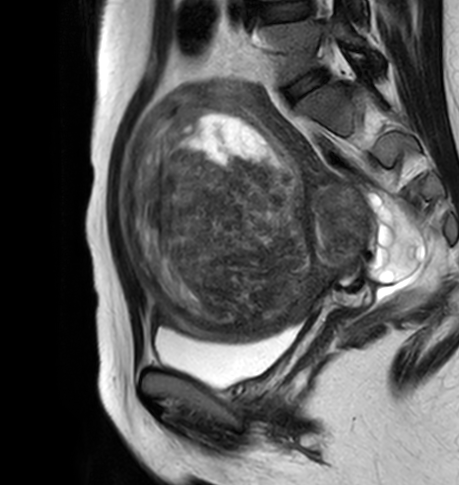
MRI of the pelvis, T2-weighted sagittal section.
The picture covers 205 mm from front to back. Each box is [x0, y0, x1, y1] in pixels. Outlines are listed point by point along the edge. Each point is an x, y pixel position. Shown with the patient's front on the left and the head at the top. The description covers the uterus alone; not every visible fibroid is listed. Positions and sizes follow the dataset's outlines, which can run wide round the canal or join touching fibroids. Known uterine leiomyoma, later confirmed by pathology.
The plane lies through the lateral part of the uterus, away from the endometrium. This slice shows at least two leiomyomas. Leiomyoma 1: 100 x 79 mm, heterogeneous T2 signal. Leiomyoma 2: 37 x 26 mm.
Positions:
- Whole uterus: outline 211,79 254,82 262,88 277,113 298,127 323,164 356,187 371,209 370,243 354,273 328,288 296,319 224,338 187,324 154,295 133,249 125,205 132,142 156,103 178,88
- Leiomyoma 1: outline 202,107 245,110 274,138 301,177 299,219 309,264 286,303 267,317 220,322 188,309 163,289 140,239 136,188 147,142 163,120
- Leiomyoma 2: outline 334,183 348,186 364,204 367,216 368,233 363,247 347,264 325,261 314,247 316,195 324,186